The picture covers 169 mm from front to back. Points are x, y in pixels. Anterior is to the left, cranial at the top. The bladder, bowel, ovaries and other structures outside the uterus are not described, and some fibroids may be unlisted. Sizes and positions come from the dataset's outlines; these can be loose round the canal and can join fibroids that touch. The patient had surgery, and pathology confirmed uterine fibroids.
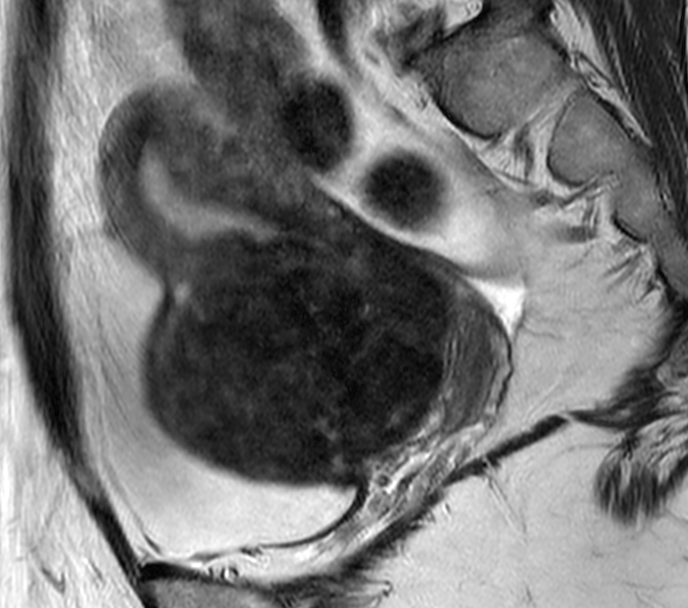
MRI of the female pelvis, T2-weighted sagittal section, magnified view.
Findings: The plane lies through the endometrial canal. This slice shows at least two myomas. Myoma 1: 6.9 x 5.3 cm, in the anterior body, T2 hypointense to the myometrium. Myoma 2: 2.1 x 1.4 cm, in the posterior body just below the fundus, T2 isointense to the myometrium. The endometrium is about 8 mm thick on this image.
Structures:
- Myometrium: (287, 197)
- Endometrium: (191, 219)
- Myoma 1: (288, 366)
- Myoma 2: (229, 155)
Impression: Uterine myomas; the largest on this image measures 6.9 x 5.3 cm.